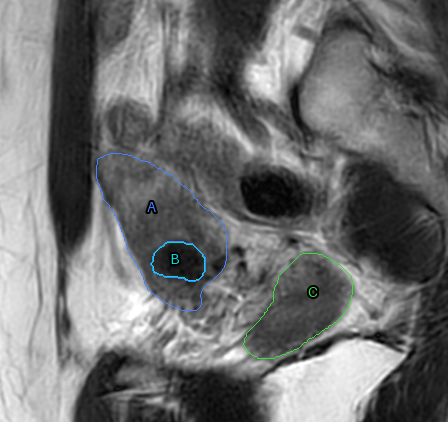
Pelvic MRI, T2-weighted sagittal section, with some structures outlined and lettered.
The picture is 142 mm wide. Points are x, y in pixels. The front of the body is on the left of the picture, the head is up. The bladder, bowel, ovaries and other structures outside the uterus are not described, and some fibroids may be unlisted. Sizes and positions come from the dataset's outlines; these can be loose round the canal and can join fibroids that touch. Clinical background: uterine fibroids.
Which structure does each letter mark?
A: myometrium
B: fibroid
C: myometrium
Level: through the lateral part of the uterus, away from the endometrium. A 17 x 12 mm intramural fibroid is seen at (175, 259). It is T2 hypointense to the myometrium.